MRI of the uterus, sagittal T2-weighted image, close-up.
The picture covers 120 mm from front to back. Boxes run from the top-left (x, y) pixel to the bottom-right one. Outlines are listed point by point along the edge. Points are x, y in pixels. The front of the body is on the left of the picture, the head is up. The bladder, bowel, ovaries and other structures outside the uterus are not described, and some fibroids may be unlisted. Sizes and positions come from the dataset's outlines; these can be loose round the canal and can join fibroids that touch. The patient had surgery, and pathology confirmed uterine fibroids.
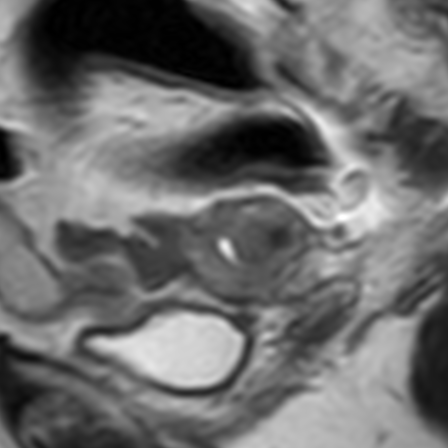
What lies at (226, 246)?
Uterine canal.
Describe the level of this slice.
The slice passes through the uterine canal.
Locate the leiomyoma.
Box (270, 228) to (292, 247).
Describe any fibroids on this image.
A 7 x 6 mm leiomyoma is seen at (280, 237).